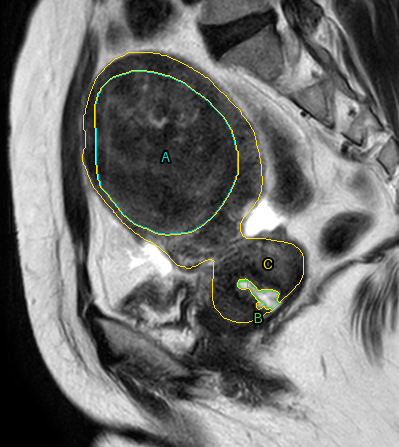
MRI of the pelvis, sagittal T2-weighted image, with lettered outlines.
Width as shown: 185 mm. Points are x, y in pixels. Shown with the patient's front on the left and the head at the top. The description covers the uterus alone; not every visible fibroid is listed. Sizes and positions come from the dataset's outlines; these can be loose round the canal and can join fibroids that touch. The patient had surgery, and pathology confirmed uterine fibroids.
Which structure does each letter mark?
A: myoma
B: endocervical canal
C: myometrium and cervical stroma
This image runs through the cervix and its canal but beside the endometrium. There is an 80 x 66 mm intramural myoma. It lies within the myometrium and reaches the serosal surface. At least two nabothian cysts are seen, the largest 4 mm.